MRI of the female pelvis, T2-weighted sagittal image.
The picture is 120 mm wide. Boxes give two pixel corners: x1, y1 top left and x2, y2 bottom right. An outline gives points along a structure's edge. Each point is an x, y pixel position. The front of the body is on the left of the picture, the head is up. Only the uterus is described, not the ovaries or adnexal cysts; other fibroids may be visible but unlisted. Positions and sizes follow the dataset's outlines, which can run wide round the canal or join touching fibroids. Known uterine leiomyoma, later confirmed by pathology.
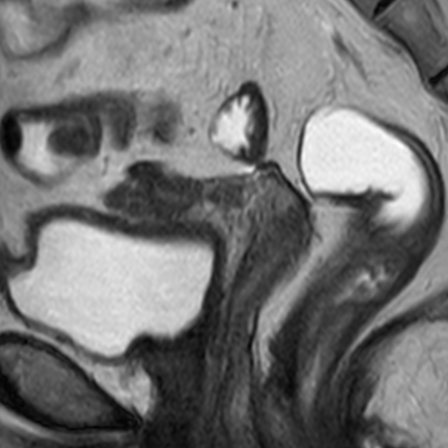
The slice passes through the lateral part of the uterus, away from the endometrium.
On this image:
- Uterus with any fibroids: outline 138,167 163,167 185,172 201,183 201,194 194,203 176,212 125,210 109,205 105,196 127,172